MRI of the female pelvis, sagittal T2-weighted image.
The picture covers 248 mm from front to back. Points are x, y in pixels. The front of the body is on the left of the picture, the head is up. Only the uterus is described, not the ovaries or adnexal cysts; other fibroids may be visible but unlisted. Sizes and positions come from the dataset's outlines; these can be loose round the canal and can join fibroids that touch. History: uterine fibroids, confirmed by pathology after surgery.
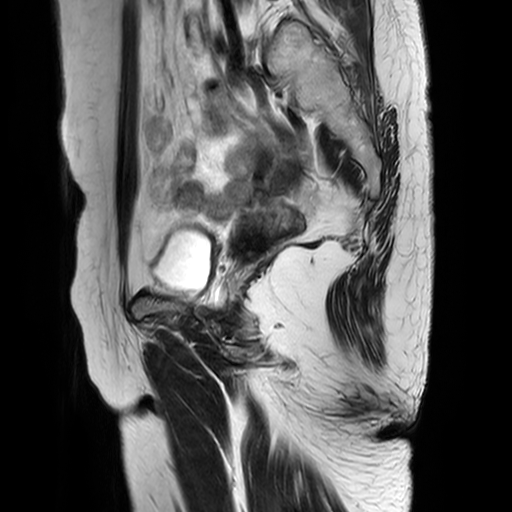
The plane lies through the lateral part of the uterus, away from the endometrium.
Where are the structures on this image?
The myometrium lies at (279, 172).